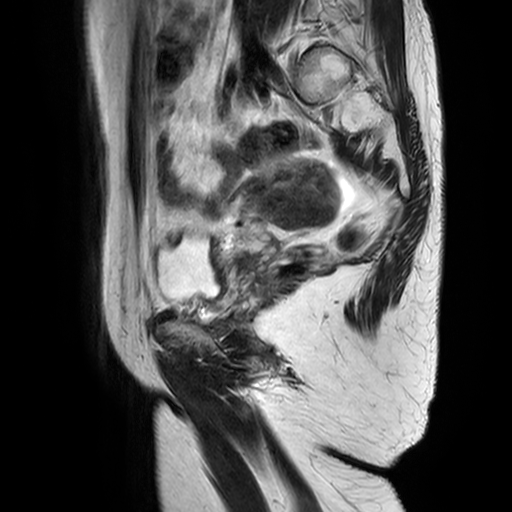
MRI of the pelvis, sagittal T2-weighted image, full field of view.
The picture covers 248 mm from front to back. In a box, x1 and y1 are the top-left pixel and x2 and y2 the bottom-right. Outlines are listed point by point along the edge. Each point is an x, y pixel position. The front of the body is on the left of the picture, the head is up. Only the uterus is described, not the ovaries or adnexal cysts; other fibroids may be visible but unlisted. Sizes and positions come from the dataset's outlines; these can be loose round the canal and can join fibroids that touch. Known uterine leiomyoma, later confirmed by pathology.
Findings: The plane lies through the lateral part of the uterus, away from the endometrium. A leiomyoma measures 11 x 9 mm. It is about isointense to the myometrium on T2.
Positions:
- Whole uterus: outline 303,156 332,170 339,206 323,227 281,228 249,204 248,181 279,162
- Leiomyoma: box x1=274 y1=210 x2=295 y2=226
Impression: Uterine leiomyoma, 11 x 9 mm in this plane.